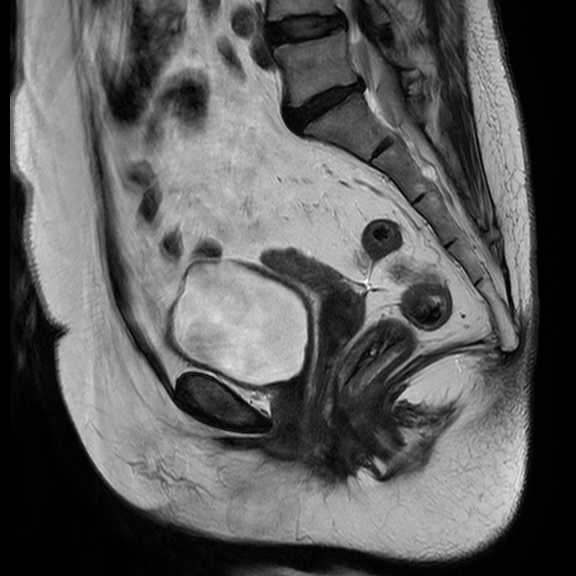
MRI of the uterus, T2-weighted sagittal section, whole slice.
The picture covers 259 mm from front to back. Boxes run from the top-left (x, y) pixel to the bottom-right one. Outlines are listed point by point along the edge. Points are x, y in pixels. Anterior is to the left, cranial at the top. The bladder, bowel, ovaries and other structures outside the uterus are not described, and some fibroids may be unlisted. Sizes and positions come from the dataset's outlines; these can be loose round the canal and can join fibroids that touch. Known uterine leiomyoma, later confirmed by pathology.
This image runs through the myometrium, with the endometrium out of plane.
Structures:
- Uterus: outline 271,249 291,249 327,264 355,292 359,300 358,324 334,348 327,347 322,339 318,298 301,281 267,266 261,259 261,255